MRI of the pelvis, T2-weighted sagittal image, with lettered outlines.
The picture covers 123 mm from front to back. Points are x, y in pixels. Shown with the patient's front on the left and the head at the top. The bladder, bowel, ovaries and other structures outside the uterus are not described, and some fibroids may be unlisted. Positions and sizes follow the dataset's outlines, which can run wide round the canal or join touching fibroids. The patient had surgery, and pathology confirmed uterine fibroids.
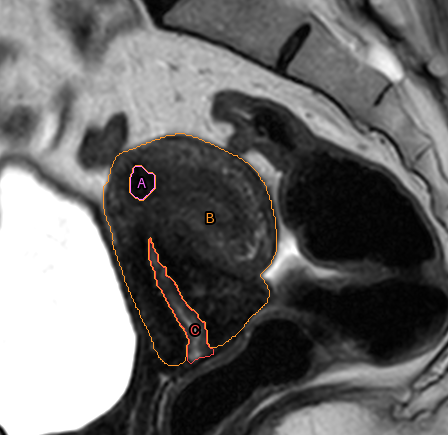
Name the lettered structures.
A: leiomyoma
B: myometrium and cervical stroma
C: endometrial and endocervical canal
Level: through the endometrial and endocervical canals. A leiomyoma at (141, 182) measures 10 x 8 mm.